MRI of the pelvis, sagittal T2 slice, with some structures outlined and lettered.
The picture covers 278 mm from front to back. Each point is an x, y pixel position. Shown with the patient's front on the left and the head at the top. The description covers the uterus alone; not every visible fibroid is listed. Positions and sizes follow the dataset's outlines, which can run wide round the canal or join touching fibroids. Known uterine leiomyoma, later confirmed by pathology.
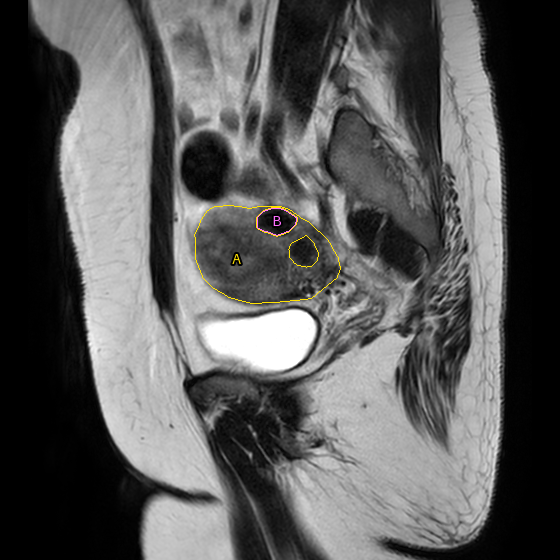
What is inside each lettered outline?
A: myometrium
B: fibroid 1
The slice passes through the lateral part of the uterus. Two fibroids are recorded on this image. Fibroid 1 at (277, 221): 20 x 14 mm, intramural. Fibroid 2 at (303, 252): 15 x 14 mm, intramural. Both are hypointense to the myometrium on T2.